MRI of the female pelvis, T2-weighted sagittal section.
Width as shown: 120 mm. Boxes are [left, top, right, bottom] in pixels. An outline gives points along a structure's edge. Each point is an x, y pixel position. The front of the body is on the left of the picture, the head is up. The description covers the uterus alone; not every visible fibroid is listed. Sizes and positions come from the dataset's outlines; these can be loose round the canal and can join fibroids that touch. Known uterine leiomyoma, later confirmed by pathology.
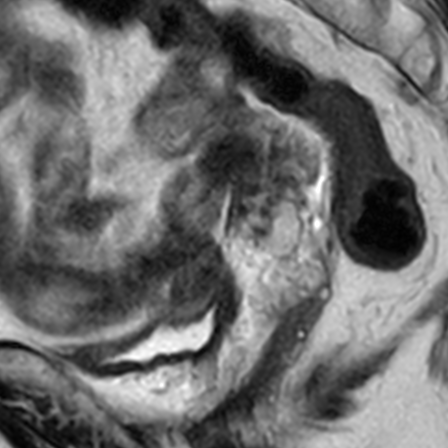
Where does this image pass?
The slice passes through the lateral part of the uterus.
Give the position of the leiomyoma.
Box [198, 131, 258, 182].
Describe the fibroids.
An 18 x 13 mm intramural/subserosal leiomyoma is seen at (230, 156). It bulges the serosal contour. This slice cuts it off-center. It is T2 hypointense to the myometrium.